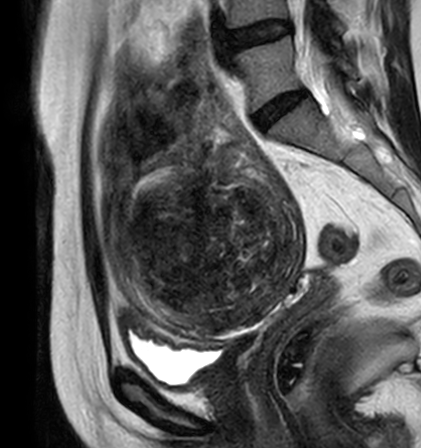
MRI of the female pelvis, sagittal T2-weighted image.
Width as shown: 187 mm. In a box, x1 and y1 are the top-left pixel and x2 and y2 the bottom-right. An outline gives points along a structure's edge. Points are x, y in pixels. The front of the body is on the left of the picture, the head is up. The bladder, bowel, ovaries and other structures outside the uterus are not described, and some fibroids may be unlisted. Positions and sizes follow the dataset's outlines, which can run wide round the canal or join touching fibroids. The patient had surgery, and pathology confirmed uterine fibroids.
The plane lies through the lateral part of the uterus. This slice shows at least three leiomyomas. Leiomyoma 1 at (199, 243): 69 x 67 mm. Leiomyoma 2 at (143, 130): 26 x 24 mm, T2 hypointense to the myometrium. Leiomyoma 3 at (186, 96): 15 x 14 mm, intramural, T2 hypointense to the myometrium.